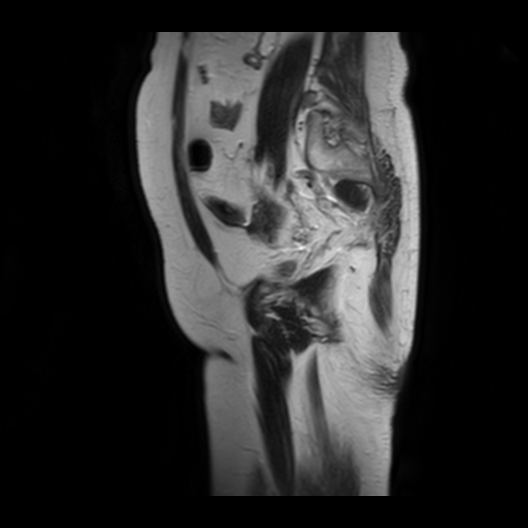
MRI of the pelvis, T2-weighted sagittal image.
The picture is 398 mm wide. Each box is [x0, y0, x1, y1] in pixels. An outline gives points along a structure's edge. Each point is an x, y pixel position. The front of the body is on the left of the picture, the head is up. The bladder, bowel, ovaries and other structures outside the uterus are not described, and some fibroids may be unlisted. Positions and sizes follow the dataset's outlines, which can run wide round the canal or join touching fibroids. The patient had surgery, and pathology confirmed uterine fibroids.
The slice passes through the lateral part of the uterus, away from the endometrium.
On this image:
- Uterus with any fibroids: outline 257,202 278,204 284,207 286,211 285,224 277,232 277,239 274,242 264,241 251,225 251,215 254,204